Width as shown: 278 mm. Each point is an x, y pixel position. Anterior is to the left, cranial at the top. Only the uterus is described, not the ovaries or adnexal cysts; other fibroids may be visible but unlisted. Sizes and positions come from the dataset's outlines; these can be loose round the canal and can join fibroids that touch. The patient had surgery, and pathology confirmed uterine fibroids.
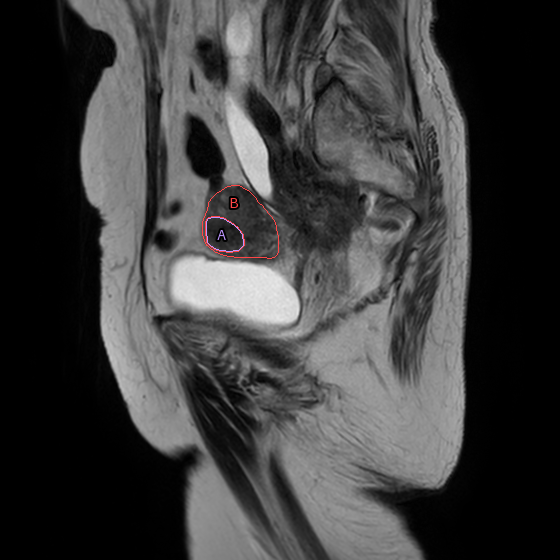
MRI of the pelvis, T2-weighted sagittal section, with some structures outlined and lettered.
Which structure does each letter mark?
A: myoma
B: myometrium
Level: through the lateral part of the uterus, away from the endometrium. A 22 x 16 mm intramural/subserosal myoma is seen at (222, 235). It bulges the serosal contour. It is T2 hypointense to the myometrium.